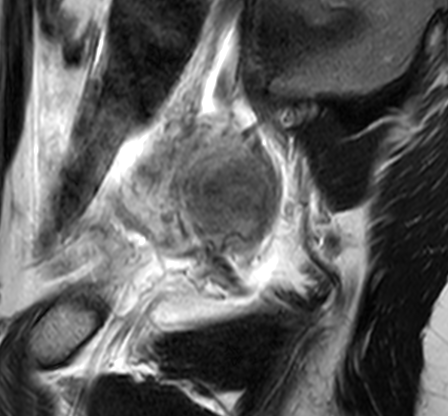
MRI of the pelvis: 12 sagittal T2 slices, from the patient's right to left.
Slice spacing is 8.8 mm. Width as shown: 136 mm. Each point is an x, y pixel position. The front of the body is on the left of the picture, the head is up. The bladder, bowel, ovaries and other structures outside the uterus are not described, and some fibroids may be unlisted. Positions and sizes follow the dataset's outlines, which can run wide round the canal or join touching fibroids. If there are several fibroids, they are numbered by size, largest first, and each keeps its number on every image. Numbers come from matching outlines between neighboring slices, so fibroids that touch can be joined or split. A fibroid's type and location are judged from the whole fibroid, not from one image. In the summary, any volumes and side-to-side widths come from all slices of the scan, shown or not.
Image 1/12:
The plane lies through the right lateral part of the uterus, away from the endometrium. At least one leiomyoma is seen. Leiomyoma 2 at (235, 186): 19 x 18 mm, intramural, high in the posterior body, near the fundus, T2 hypointense to the myometrium. This slice cuts leiomyoma 2 off-center.
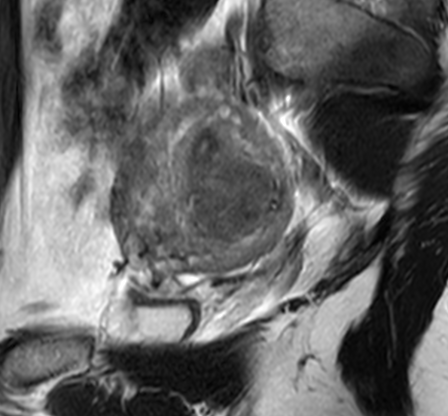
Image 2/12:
This image runs through the myometrium, at the margin of the endometrial canal. At least one leiomyoma is seen. Leiomyoma 2 at (235, 200): 27 x 22 mm, intramural, high in the posterior body, near the fundus, T2 hypointense to the myometrium.
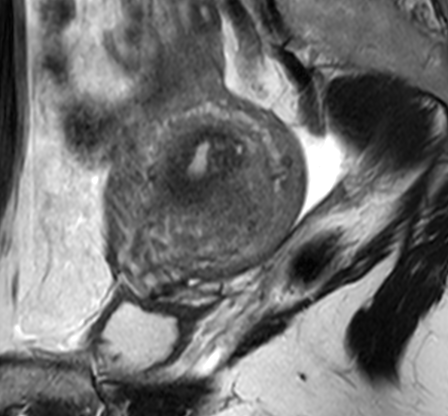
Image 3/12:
This image runs through the myometrium, at the margin of the endometrial canal. One leiomyoma is recorded on this image. Leiomyoma 2 at (243, 198): 19 x 17 mm, intramural, in the posterior body just below the fundus.
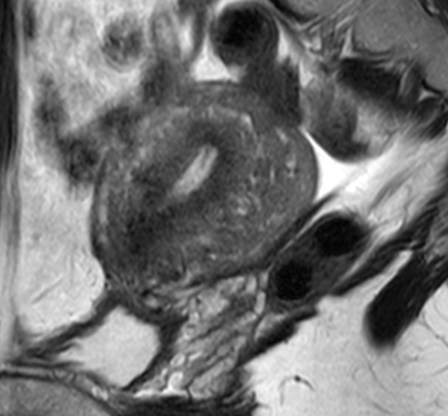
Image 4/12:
The slice passes through the body of the uterus and its endometrium.
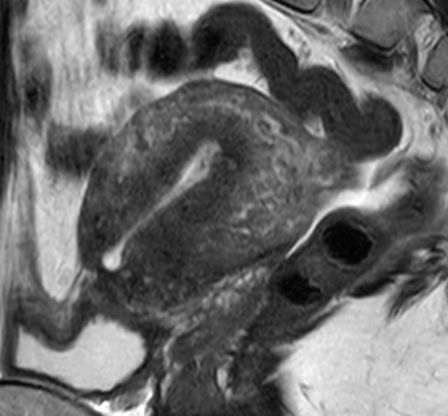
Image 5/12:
Level: through the body of the uterus and its endometrium. One leiomyoma is recorded on this image. Leiomyoma 1 at (328, 164): 12 x 10 mm, in the posterior body and fundus. Endometrial thickness is about 6 mm here.
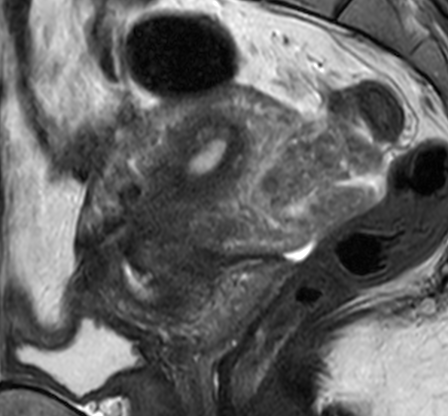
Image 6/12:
This image runs through the endometrial canal. At least one leiomyoma is seen. Leiomyoma 1 at (325, 170): 42 x 32 mm, in the posterior body and fundus. A 4 mm nabothian cyst is seen.
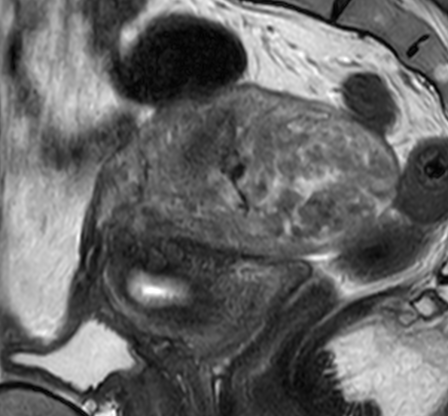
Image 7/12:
This image runs through the endocervical canal, with the endometrium out of plane. At least one leiomyoma is seen. Leiomyoma 1 at (311, 179): 55 x 39 mm, in the posterior body and fundus.
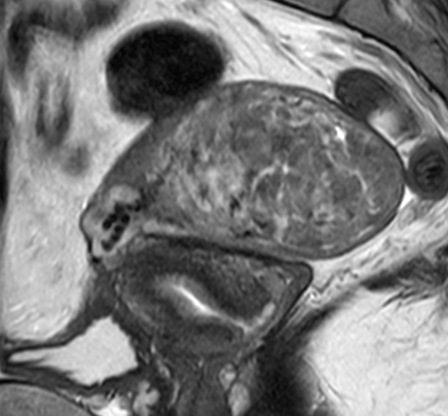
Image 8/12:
Level: through the endocervical canal, with the endometrium out of plane. At least one leiomyoma is seen. Leiomyoma 1 at (286, 167): 77 x 52 mm, in the posterior body and fundus, intermediate T2 signal.
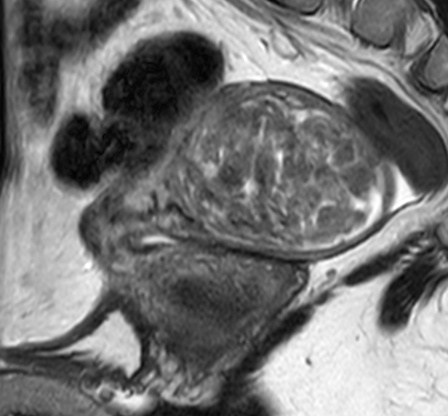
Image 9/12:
The slice passes through the left lateral part of the uterus. At least one leiomyoma is seen. Leiomyoma 1 at (274, 165): 65 x 52 mm, in the posterior body and fundus.
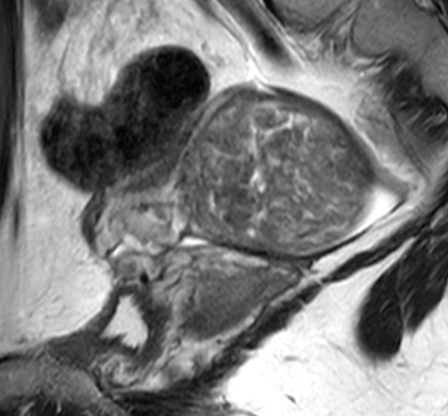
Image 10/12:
Level: through the left lateral part of the uterus, away from the endometrium. One leiomyoma is recorded on this image. Leiomyoma 1 at (271, 168): 59 x 50 mm, in the posterior body and fundus.
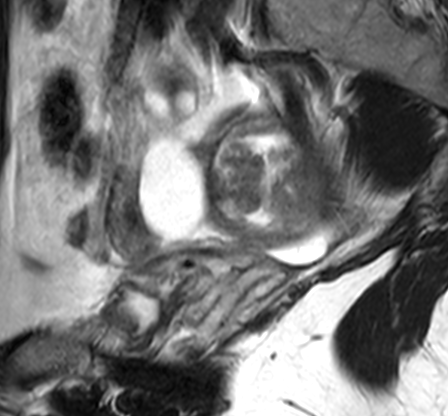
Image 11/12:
This image runs through the left lateral part of the uterus. At least one leiomyoma is seen. Leiomyoma 1 at (262, 180): 38 x 32 mm, in the posterior body and fundus. This slice cuts leiomyoma 1 off-center.
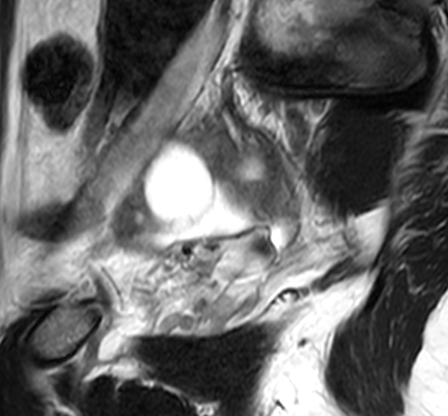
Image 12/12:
Level: through a fibroid, away from the endometrium. At least one leiomyoma is seen. Leiomyoma 1 at (250, 174): 28 x 21 mm, in the posterior body and fundus.
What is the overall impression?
- There are at least two leiomyomas.
- Leiomyoma 1, the largest (image 8): 77 x 52 x 66 mm, in the posterior body and fundus, intermediate T2 signal.
- Leiomyoma 2 (image 2): 27 x 22 x 26 mm, intramural, in the posterior body just below the fundus, T2 hypointense to the myometrium.
- Total leiomyoma volume is about 107 mL.
- One nabothian cyst of 4 mm.